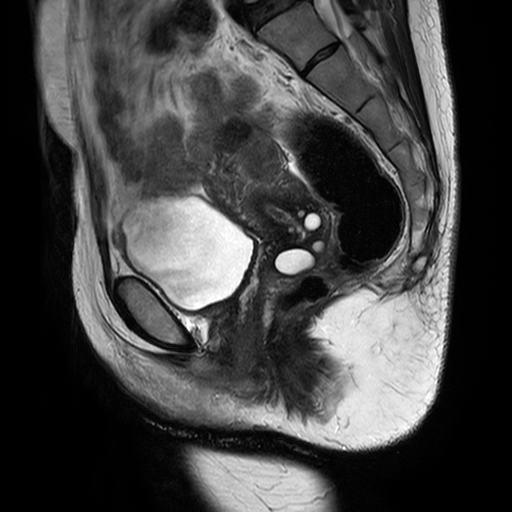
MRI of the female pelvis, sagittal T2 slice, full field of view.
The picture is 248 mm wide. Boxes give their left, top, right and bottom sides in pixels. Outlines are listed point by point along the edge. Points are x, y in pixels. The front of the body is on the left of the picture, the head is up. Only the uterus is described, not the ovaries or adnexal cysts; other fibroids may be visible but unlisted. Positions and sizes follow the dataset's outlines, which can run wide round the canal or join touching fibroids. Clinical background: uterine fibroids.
This image runs through the cervix and its canal but beside the endometrium. An intramural/subserosal leiomyoma measures 1.9 x 1.4 cm. It bulges the serosal contour. On T2 it is hypointense relative to the myometrium. There are nabothian cysts, up to 2.0 cm.
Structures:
- Uterus: box left=204, top=119, right=329, bottom=274
- Endocervical canal: outline (268, 205) (272, 205) (288, 214) (300, 225) (306, 232) (307, 236) (298, 242) (301, 231) (300, 227) (284, 222) (273, 216) (268, 211)
- Leiomyoma: box left=215, top=119, right=250, bottom=152
- Nabothian cyst 1: box left=275, top=248, right=314, bottom=273
- Nabothian cyst 2: box left=305, top=213, right=320, bottom=229
- Nabothian cyst 3: box left=313, top=240, right=324, bottom=252
- Nabothian cyst 4: box left=298, top=210, right=304, bottom=217
- Nabothian cyst 5: box left=296, top=227, right=300, bottom=231
- Nabothian cyst 6: box left=289, top=228, right=293, bottom=231
- Nabothian cyst 7: box left=303, top=232, right=304, bottom=237